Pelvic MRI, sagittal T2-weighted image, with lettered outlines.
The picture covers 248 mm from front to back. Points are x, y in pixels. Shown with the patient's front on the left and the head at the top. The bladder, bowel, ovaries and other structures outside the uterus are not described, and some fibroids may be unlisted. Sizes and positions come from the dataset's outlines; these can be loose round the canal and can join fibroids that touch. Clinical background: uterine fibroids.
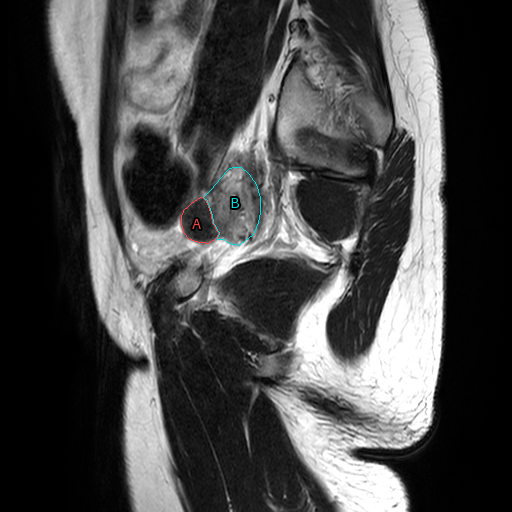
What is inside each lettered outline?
A: fibroid
B: myometrium
This image runs through the lateral part of the uterus. A subserosal fibroid at (197, 224) measures 23 x 18 mm. On T2 it is hypointense relative to the myometrium.